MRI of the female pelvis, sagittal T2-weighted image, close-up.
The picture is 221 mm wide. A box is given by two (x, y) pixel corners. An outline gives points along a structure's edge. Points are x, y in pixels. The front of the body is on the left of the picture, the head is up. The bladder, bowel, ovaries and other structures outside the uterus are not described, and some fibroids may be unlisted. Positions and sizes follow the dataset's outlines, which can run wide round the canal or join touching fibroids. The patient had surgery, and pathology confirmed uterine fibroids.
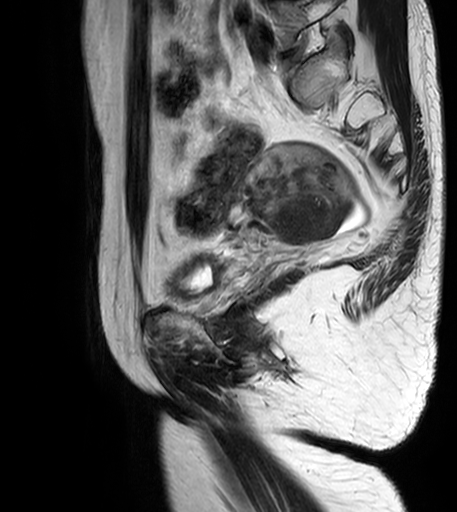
The plane lies through the lateral part of the uterus. There is a 42 x 26 mm intramural/subserosal fibroid. It lies mostly within the myometrium and has a subserosal part. It is hypointense to the myometrium on T2.
[{"name": "whole uterus", "at": "outline (279, 143) (318, 145) (351, 175) (353, 202) (330, 236) (303, 244) (279, 241) (241, 201) (239, 183) (248, 167) (259, 153)"}, {"name": "fibroid", "at": "outline (292, 194) (316, 194) (336, 201) (348, 200) (351, 207) (330, 236) (303, 244) (287, 243) (278, 240) (269, 222) (281, 199)"}]